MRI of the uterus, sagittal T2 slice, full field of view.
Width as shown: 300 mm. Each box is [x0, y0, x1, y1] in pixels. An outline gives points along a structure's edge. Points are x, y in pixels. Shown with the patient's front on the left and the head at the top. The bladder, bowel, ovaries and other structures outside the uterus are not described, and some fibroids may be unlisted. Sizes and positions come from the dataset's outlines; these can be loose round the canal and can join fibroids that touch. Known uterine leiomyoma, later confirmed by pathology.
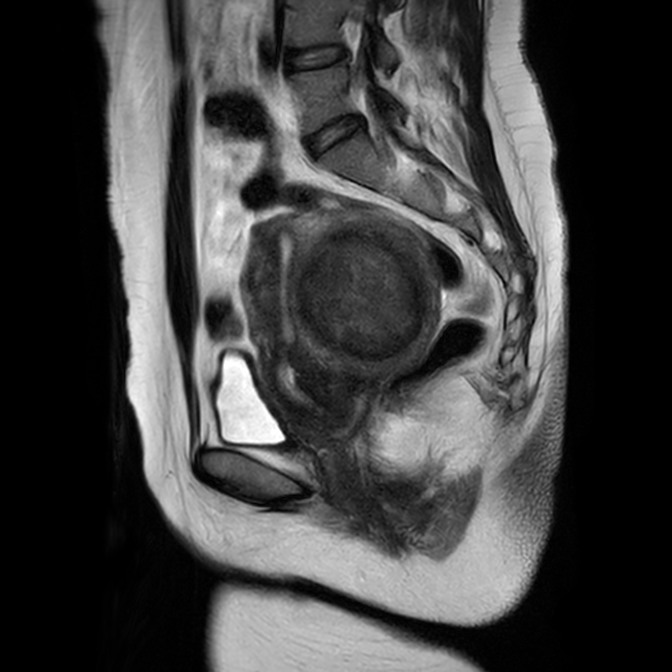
This image runs through the body of the uterus and its endometrium. A 60 x 57 mm intramural fibroid is seen in the posterior body. It is T2 isointense to the myometrium. Endometrial thickness is about 4 mm here.